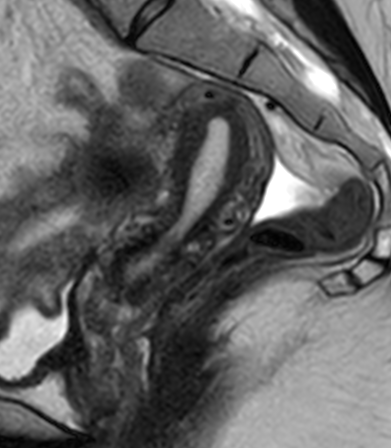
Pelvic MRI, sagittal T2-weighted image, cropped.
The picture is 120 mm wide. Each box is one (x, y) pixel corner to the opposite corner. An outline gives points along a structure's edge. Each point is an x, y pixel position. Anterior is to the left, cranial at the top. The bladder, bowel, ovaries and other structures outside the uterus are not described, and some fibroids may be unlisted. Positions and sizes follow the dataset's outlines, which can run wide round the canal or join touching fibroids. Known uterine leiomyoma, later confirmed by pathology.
This image runs along the endocervical canal and up the endometrial canal. The uterus is 76 x 56 mm on this image, myomas included. At least three myomas are seen. Myoma 1 at (110, 172): 23 x 18 mm, in the anterior body just above the isthmus, T2 hypointense to the myometrium. Myoma 2 at (225, 220): 3 x 3 mm, intramural, low in the posterior body, near the isthmus. Myoma 3 at (208, 94): 3 x 2 mm, intramural, in the fundus. This slice cuts myoma 1 off-center. Endometrial thickness is about 9 mm here.